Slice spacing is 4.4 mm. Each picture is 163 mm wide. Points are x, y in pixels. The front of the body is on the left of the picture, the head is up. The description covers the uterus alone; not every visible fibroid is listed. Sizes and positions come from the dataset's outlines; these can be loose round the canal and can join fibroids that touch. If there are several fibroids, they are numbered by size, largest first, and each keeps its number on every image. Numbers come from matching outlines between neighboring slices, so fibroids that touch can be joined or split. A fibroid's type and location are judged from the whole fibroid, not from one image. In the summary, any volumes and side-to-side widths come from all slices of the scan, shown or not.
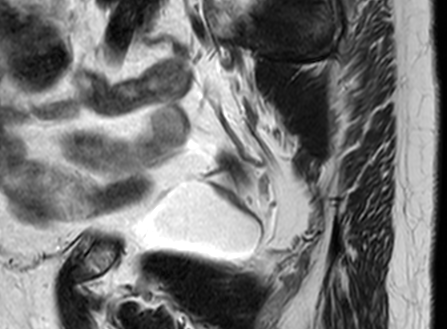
MRI of the female pelvis: 18 sagittal T2-weighted images, ordered from the patient's right to left.
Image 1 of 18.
The plane lies through fibroid tissue at the edge of the uterus. At least one myoma is seen. Myoma 2 at (228, 160): 13 x 7 mm.
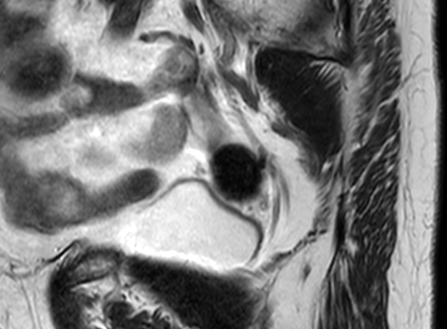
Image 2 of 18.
This image runs through a fibroid, away from the endometrium. At least one myoma is seen. Myoma 2 at (236, 172): 22 x 18 mm, subserosal, T2 hypointense to the myometrium.
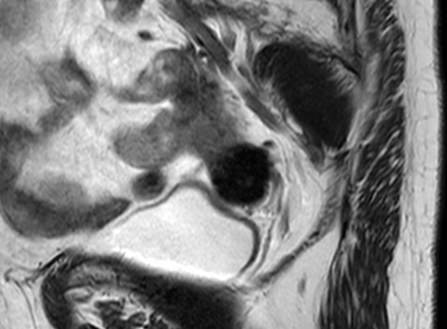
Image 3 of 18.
This image runs through the right lateral part of the uterus, away from the endometrium. At least one myoma is seen. Myoma 2 at (240, 177): 24 x 21 mm, subserosal, T2 hypointense to the myometrium.
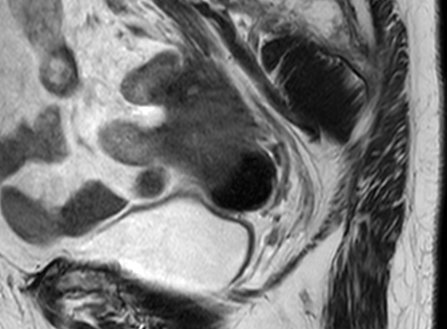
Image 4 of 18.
This image runs through the right lateral part of the uterus. At least one myoma is seen. Myoma 2 at (248, 186): 25 x 19 mm, subserosal, T2 hypointense to the myometrium.
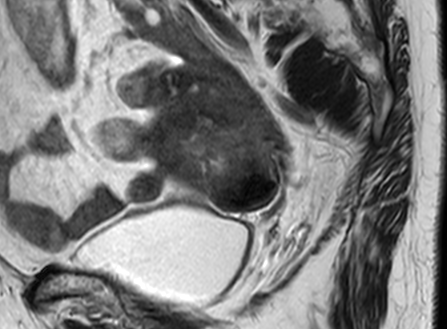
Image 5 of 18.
Level: through the right lateral part of the uterus. At least two myomas are seen. Myoma 1 at (204, 144): 34 x 29 mm. Myoma 2 at (257, 189): 13 x 9 mm, T2 hypointense to the myometrium.
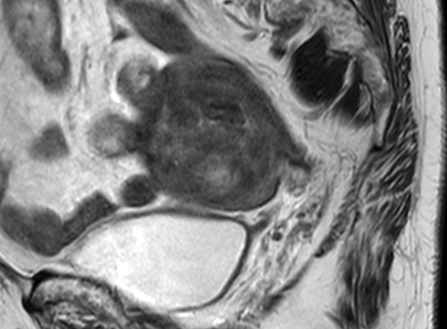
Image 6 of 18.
Level: through the right lateral part of the uterus. One myoma is recorded on this image. Myoma 1 at (206, 144): 49 x 47 mm, transmural (submucosal/subserosal).
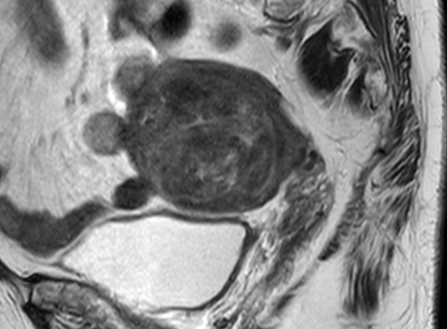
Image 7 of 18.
This image runs through the right lateral part of the uterus. At least one myoma is seen. Myoma 1 at (200, 136): 56 x 54 mm, transmural (submucosal/subserosal).
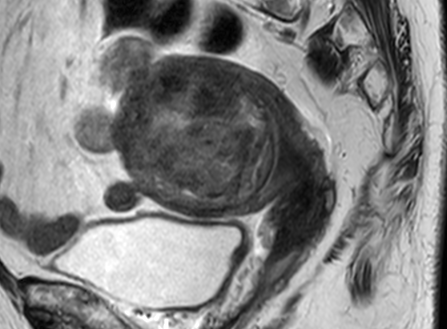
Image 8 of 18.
The slice passes through the body of the uterus and its endometrium. At least one myoma is seen. Myoma 1 at (209, 144): 59 x 54 mm, transmural (submucosal/subserosal), heterogeneous T2 signal.
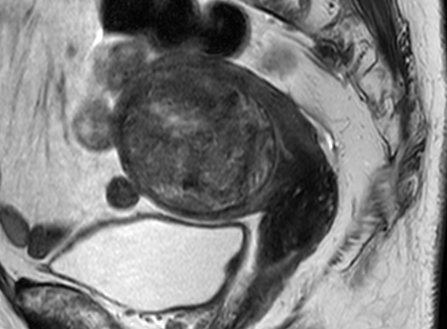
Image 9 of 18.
The slice passes through the endometrial canal. One myoma is recorded on this image. Myoma 1 at (196, 140): 59 x 52 mm, transmural (submucosal/subserosal), heterogeneous T2 signal.
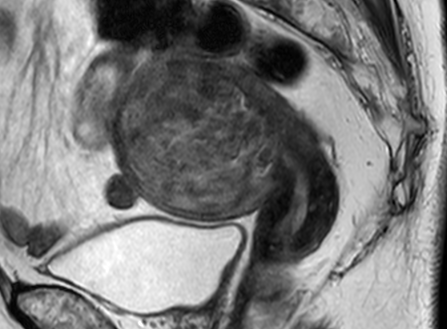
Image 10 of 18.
The plane lies through the endometrial and endocervical canals. At least one myoma is seen. Myoma 1 at (189, 137): 63 x 53 mm, transmural (submucosal/subserosal), heterogeneous T2 signal.
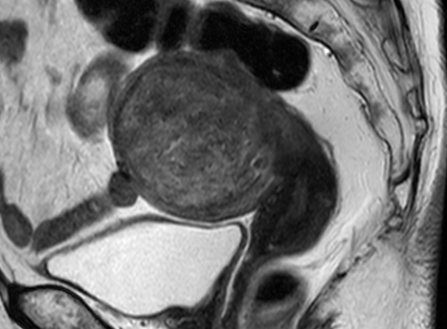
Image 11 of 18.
The plane lies through the cervix and its canal but beside the endometrium. At least one myoma is seen. Myoma 1 at (193, 141): 58 x 52 mm, transmural (submucosal/subserosal).
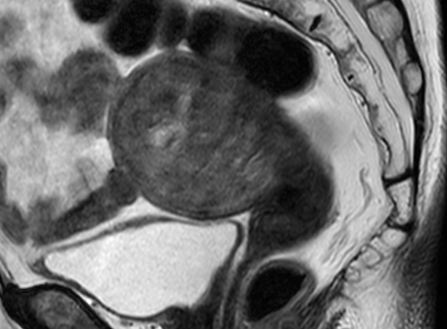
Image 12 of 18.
The slice passes through the myometrium, with the endometrium out of plane. At least one myoma is seen. Myoma 1 at (197, 144): 63 x 53 mm, transmural (submucosal/subserosal), heterogeneous T2 signal.
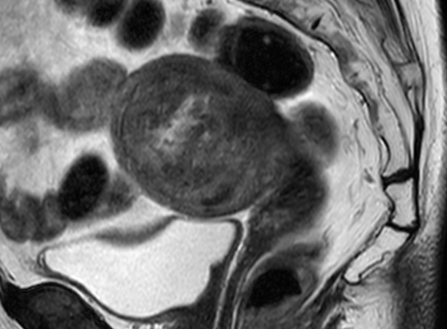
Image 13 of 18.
Level: through the left lateral part of the uterus. At least one myoma is seen. Myoma 1 at (198, 139): 55 x 49 mm, transmural (submucosal/subserosal), heterogeneous T2 signal.
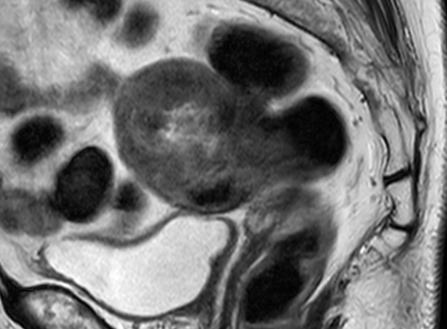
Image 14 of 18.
The plane lies through the left lateral part of the uterus, away from the endometrium. At least two myomas are seen. Myoma 1 at (178, 101): 39 x 29 mm, heterogeneous T2 signal. Myoma 4 at (222, 192): 17 x 9 mm, intramural, T2 hypointense to the myometrium.
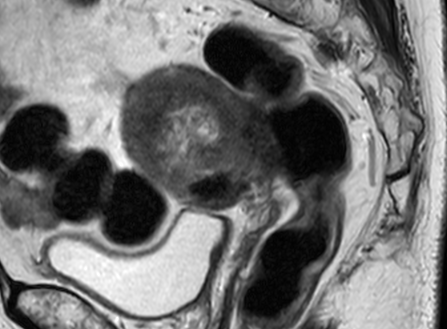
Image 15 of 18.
This image runs through the left lateral part of the uterus. Three myomas are recorded on this image. Myoma 1 at (185, 128): 34 x 30 mm, heterogeneous T2 signal. Myoma 4 at (212, 186): 15 x 9 mm, intramural, T2 hypointense to the myometrium. Myoma 8 at (248, 131): 6 x 5 mm, intramural.
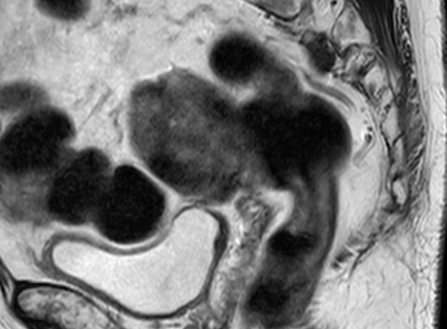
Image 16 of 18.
Level: through the left lateral part of the uterus, away from the endometrium. At least three myomas are seen. Myoma 1 at (185, 125): 22 x 18 mm. Myoma 5 at (159, 164): 9 x 8 mm, intramural/subserosal, T2 hypointense to the myometrium. Myoma 6 at (218, 104): 8 x 6 mm, intramural.
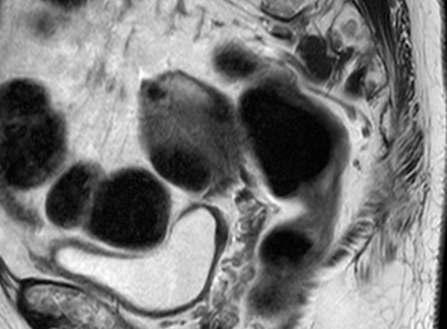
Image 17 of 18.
Level: through the left lateral part of the uterus, away from the endometrium. At least three myomas are seen. Myoma 3 at (185, 169): 24 x 14 mm, T2 hypointense to the myometrium. Myoma 6 at (221, 112): 5 x 5 mm, intramural. Myoma 7 at (155, 92): 7 x 5 mm, intramural.
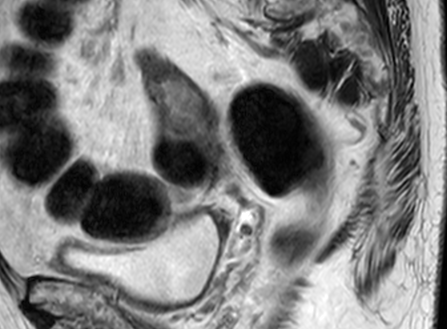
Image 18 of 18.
The slice passes through the left lateral part of the uterus. One myoma is recorded on this image. Myoma 3 at (182, 163): 23 x 17 mm, T2 hypointense to the myometrium.
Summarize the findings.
- With any fibroids the uterus measures about 93 x 60 x 79 mm (two sagittal diameters x width) and 190 mL.
- Eight myomas are numbered.
- Myoma 1, the largest (image 10): 63 x 53 x 53 mm, transmural (submucosal/subserosal), heterogeneous T2 signal.
- Myoma 2 (image 3): 24 x 21 x 22 mm, subserosal, T2 hypointense to the myometrium.
- Myoma 3 (image 18): 23 x 17 mm, T2 hypointense to the myometrium.
- The myomas together take up about 99 mL.